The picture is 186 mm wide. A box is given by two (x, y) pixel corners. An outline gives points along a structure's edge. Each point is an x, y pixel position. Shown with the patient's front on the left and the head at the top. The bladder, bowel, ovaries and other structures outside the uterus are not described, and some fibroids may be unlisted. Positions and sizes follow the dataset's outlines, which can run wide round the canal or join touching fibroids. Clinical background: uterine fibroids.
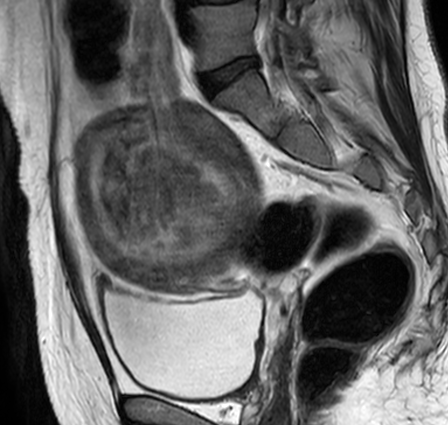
MRI of the female pelvis, sagittal T2-weighted image, close-up.
The plane lies through the lateral part of the uterus. A 70 x 61 mm fibroid is seen.
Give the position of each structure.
The uterus with any fibroids is seen at box (74, 100)-(263, 296).
The fibroid is seen at box (90, 123)-(236, 267).